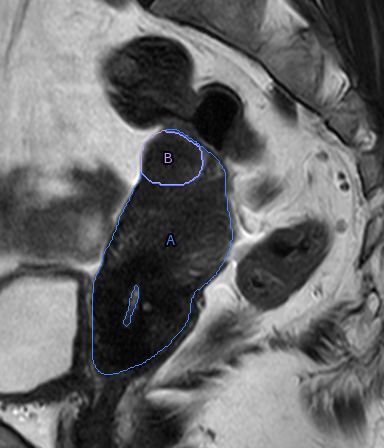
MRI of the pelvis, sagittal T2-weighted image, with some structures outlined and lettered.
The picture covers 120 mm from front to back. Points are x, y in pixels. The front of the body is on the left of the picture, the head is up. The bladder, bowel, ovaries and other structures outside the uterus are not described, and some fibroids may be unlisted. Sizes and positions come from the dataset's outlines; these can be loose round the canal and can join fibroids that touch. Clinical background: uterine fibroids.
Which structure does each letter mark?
A: myometrium and cervical stroma
B: fibroid
The slice passes through the cervix and its canal but beside the endometrium. There is a 2.0 x 1.8 cm intramural/subserosal fibroid at (168, 158). It is T2 isointense to the myometrium.